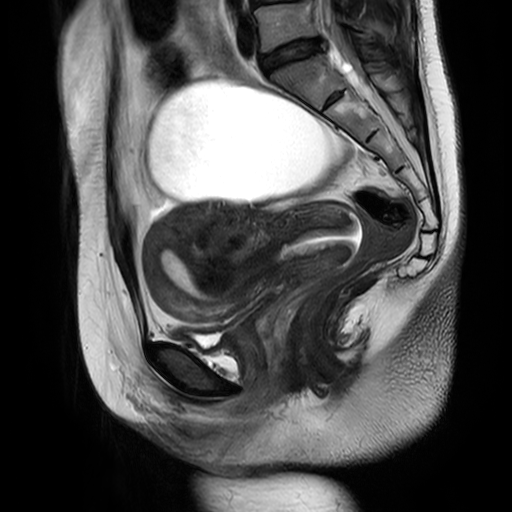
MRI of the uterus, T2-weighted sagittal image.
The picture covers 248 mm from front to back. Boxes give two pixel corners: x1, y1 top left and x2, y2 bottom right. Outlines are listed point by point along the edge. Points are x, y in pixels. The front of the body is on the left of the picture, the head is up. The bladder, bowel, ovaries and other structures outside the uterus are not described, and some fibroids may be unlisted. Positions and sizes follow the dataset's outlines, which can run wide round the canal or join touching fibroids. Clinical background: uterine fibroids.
The plane lies along the endocervical canal and up the endometrial canal. The uterus lies anteverted. Size of the uterus in this plane: 10.6 x 5.9 cm, fibroids included. This slice shows at least two fibroids. Fibroid 1 at (217, 226): 2.6 x 2.3 cm, in the posterior uterine body. Fibroid 2 at (213, 276): 2.4 x 2.0 cm, submucosal, T2 hypointense to the myometrium. Fibroid 1 is larger on neighboring slices.